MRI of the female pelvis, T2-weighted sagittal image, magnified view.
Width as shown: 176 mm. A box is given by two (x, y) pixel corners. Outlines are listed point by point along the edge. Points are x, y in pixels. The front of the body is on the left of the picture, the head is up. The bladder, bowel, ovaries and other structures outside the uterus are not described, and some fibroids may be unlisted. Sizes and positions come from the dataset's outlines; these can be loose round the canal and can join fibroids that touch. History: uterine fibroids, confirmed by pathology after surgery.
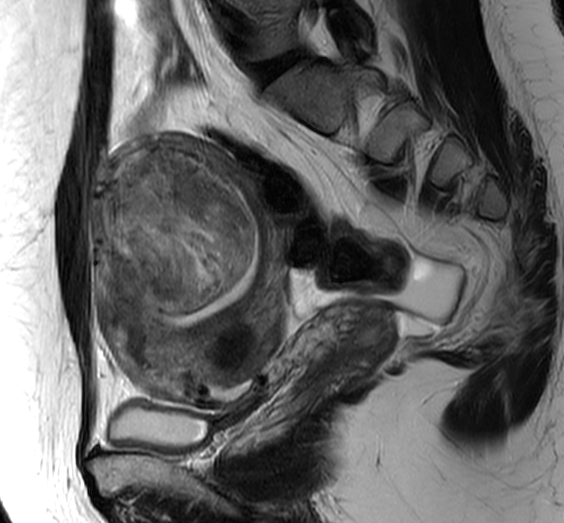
Level: through the endometrial canal. At least two fibroids are seen. Fibroid 1: 5.3 x 4.4 cm, transmural (submucosal/subserosal). Fibroid 2: 1.7 x 1.3 cm, T2 hypointense to the myometrium.
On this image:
- Uterus with any fibroids: box (92, 130)-(289, 408)
- Endometrium: outline (242, 196) (251, 208) (259, 229) (257, 261) (247, 288) (236, 299) (197, 321) (178, 324) (165, 319) (157, 308) (175, 315) (197, 311) (228, 293) (247, 269) (253, 252) (254, 225)
- Fibroid 1: box (100, 149)-(253, 314)
- Fibroid 2: box (206, 326)-(255, 370)